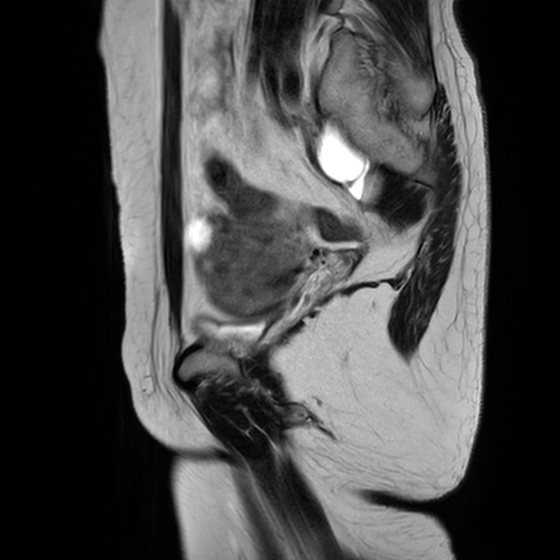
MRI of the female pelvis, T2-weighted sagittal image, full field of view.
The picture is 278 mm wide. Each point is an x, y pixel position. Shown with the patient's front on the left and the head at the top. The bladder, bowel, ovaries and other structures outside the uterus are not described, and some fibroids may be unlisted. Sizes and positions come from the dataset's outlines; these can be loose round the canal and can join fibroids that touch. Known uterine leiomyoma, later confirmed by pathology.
This image runs through the lateral part of the uterus, away from the endometrium. This slice shows at least two leiomyomas. Leiomyoma 1: 7 x 5 mm. Leiomyoma 2: 6 x 4 mm, intramural.
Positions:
- Myometrium: (273, 258)
- Leiomyoma 1: (222, 267)
- Leiomyoma 2: (246, 291)